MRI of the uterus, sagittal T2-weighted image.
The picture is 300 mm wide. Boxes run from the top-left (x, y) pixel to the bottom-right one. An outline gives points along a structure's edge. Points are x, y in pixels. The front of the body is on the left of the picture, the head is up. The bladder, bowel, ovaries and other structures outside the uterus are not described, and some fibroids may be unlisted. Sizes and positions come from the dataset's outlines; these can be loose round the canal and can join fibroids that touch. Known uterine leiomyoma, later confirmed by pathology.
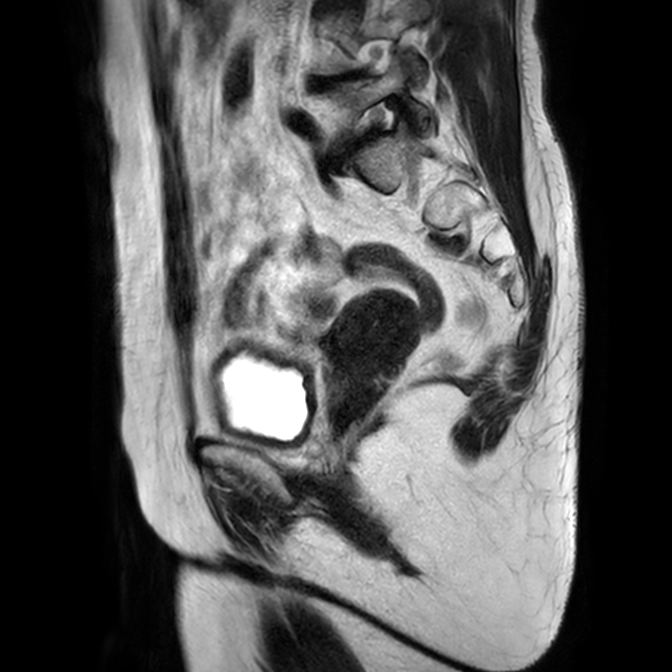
The plane lies through the edge of the endometrial canal. A 12 x 8 mm intramural/subserosal fibroid is seen low in the anterior body, near the isthmus.
On this image:
- Uterus: outline 376,288 402,292 415,302 420,341 362,419 353,420 334,441 324,379 334,366 319,349 318,338 353,297
- Endometrium: box (373, 320) to (378, 326)
- Fibroid: box (321, 330) to (336, 355)